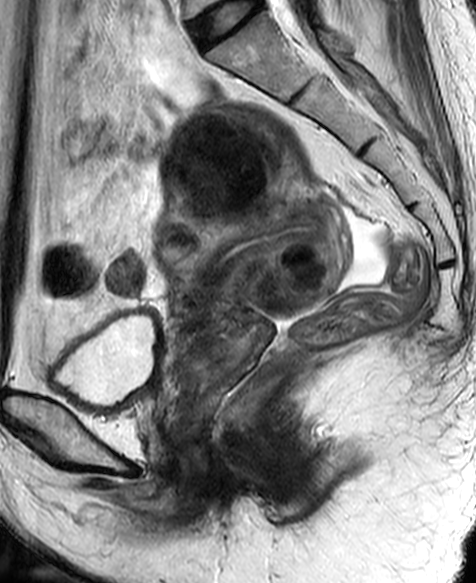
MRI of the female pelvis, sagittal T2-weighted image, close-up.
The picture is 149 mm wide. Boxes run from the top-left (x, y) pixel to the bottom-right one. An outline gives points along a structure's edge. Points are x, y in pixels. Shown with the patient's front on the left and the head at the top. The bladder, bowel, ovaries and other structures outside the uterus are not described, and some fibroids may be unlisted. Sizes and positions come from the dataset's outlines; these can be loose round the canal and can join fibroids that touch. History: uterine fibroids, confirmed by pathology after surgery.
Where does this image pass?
The plane lies through the body of the uterus and its endometrium.
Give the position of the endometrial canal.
Outline 312,226 315,228 308,230 289,231 273,238 245,246 236,250 221,265 219,266 217,264 230,250 242,243 255,240 263,236 276,234 288,228.
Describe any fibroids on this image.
This slice shows at least four fibroids. Fibroid 1 at (209, 167): 36 x 33 mm, intramural/subserosal, in the anterior uterine body, T2 hypointense to the myometrium. Fibroid 2 at (306, 271): 16 x 12 mm, in the posterior body just below the fundus, T2 hypointense to the myometrium. Fibroid 3 at (261, 278): 12 x 10 mm, intramural, in the posterior body just above the isthmus. Fibroid 4 at (176, 241): 12 x 11 mm, in the anterior isthmus. Fibroid 1 lies mostly within the myometrium and has a subserosal part. This slice cuts fibroid 1 off-center.